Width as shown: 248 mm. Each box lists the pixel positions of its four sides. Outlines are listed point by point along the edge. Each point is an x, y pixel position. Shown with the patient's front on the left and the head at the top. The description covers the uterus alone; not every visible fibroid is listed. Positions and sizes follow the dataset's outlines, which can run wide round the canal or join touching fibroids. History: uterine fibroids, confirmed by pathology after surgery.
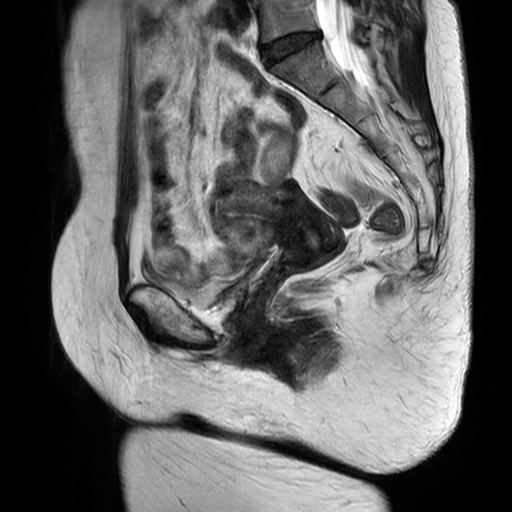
MRI of the pelvis, T2-weighted sagittal section, full field of view.
Findings: This image runs along the endocervical canal and up the endometrial canal. The uterus is anteverted. Size of the uterus in this plane: 68 x 43 mm, myomas included. At least five myomas are seen. Myoma 1: 8 x 6 mm, in the posterior isthmus. Myoma 2: 9 x 5 mm, intramural, in the posterior fundus. Myoma 3: 7 x 4 mm, at the posterior isthmus. Myoma 4: 5 x 4 mm, in the anterior uterine body. Myoma 5: 4 x 3 mm.
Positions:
- Uterus with any fibroids: outline (287, 179) (294, 179) (294, 189) (333, 220) (339, 236) (335, 246) (297, 261) (281, 241) (256, 251) (240, 251) (228, 247) (212, 231) (211, 188) (225, 180) (278, 187)
- Endocervical canal: box left=303, top=227, right=319, bottom=250
- Endometrium: outline (227, 212) (229, 212) (230, 213) (251, 213) (252, 214) (255, 214) (256, 215) (261, 216) (262, 217) (270, 218) (275, 220) (268, 220) (267, 219) (263, 219) (257, 216) (254, 216) (253, 215) (247, 215) (246, 214) (227, 214) (226, 213)
- Myoma 1: box left=281, top=179, right=297, bottom=189
- Myoma 2: box left=216, top=187, right=233, bottom=196
- Myoma 3: box left=282, top=199, right=296, bottom=206
- Myoma 4: box left=247, top=228, right=253, bottom=236
- Myoma 5: box left=271, top=197, right=276, bottom=203
Impression: Multiple uterine myomas, the largest 8 x 6 mm in this plane.